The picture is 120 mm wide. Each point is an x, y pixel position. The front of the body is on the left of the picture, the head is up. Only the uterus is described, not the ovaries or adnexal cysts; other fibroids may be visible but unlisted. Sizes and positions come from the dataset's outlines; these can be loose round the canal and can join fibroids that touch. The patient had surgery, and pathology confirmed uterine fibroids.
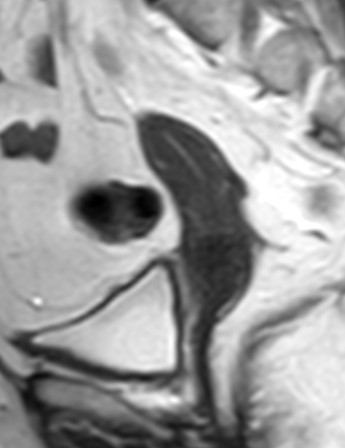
MRI of the uterus, sagittal T2 slice, close-up.
This image runs through the body of the uterus and its endometrium.
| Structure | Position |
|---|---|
| cervical stroma | (217, 248) |
| endometrium | (172, 140) |